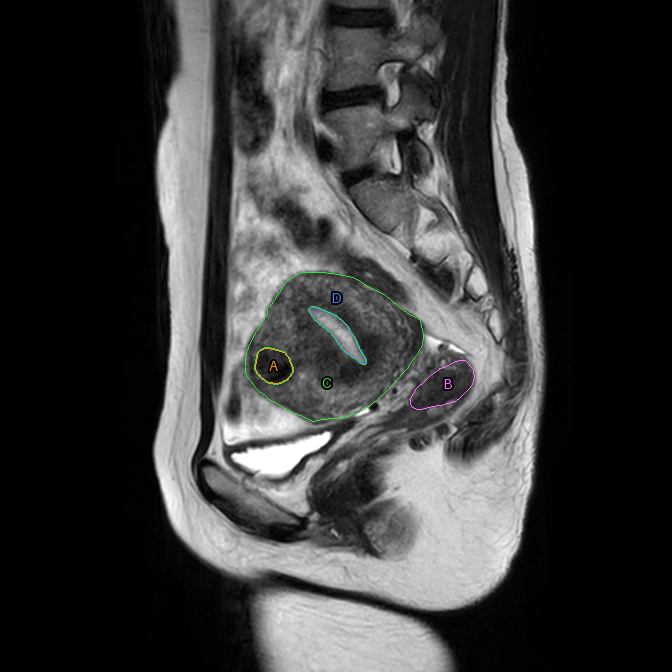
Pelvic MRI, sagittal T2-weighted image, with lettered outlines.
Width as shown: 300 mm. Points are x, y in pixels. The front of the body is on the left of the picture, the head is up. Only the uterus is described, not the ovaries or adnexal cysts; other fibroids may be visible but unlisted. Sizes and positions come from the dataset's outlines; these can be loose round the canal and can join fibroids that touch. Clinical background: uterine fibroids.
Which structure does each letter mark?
A: leiomyoma
B: myometrium
C: myometrium
D: endometrial canal
This image runs through the endometrial canal. A 1.8 x 1.6 cm intramural leiomyoma is seen in the anterior fundus at (274, 366). It is T2 hypointense to the myometrium.